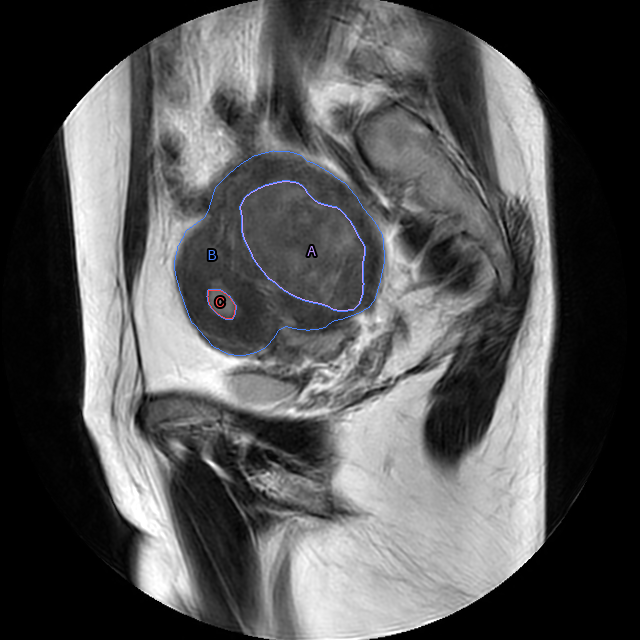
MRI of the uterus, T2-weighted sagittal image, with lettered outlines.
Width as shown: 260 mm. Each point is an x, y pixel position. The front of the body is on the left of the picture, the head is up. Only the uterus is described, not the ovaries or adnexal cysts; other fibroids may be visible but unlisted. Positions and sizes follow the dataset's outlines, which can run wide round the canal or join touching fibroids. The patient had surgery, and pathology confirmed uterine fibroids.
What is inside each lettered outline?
A: fibroid
B: myometrium
C: endometrial canal
The slice passes through the endometrial canal. There is a 64 x 40 mm intramural fibroid in the posterior uterine body. It lies within the myometrium and reaches the serosal surface.